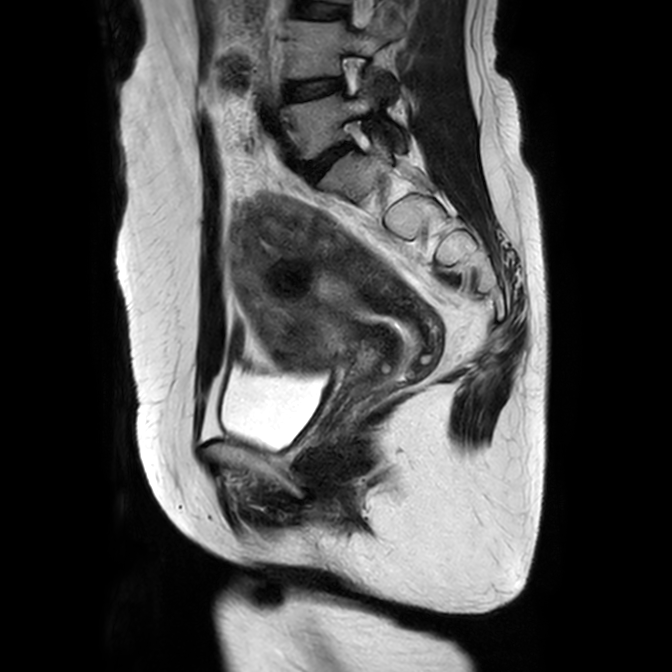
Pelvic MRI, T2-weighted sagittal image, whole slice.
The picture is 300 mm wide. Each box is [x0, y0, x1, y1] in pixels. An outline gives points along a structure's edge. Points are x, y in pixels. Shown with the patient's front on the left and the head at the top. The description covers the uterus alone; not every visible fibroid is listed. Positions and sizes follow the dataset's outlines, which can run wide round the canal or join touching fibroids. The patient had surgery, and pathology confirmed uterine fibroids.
Level: along the endocervical canal and up the endometrial canal. Anteverted uterus. At least two fibroids are seen. Fibroid 1: 27 x 24 mm, intramural/subserosal, in the anterior uterine body. Fibroid 2: 25 x 22 mm, in the anterior body, T2 hypointense to the myometrium. Fibroid 1 lies mostly within the myometrium and has a subserosal part. There are nabothian cysts, up to 5 mm.
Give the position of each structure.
The uterus with any fibroids is seen at outline 262,190 328,212 435,309 445,335 439,361 426,378 406,387 392,375 377,386 353,390 344,388 344,366 302,376 287,373 269,359 233,289 229,232 232,205.
Endometrial and endocervical canal: outline 321,270 335,271 350,282 358,297 373,311 414,322 422,342 417,356 406,369 405,378 398,380 393,375 400,342 389,323 365,324 341,318 320,307 316,284.
The endometrium lies at outline 260,238 266,244 276,247 277,251 280,253 278,258 274,259 270,253 266,252 264,246 258,242.
Fibroid 1 occupies outline 299,318 308,320 319,328 331,354 332,360 320,371 286,370 278,367 273,360 273,351 283,330 288,323.
Fibroid 2 lies at outline 279,257 306,257 314,266 315,281 311,290 294,304 273,298 264,287 266,271.
Nabothian cyst 1 is seen at box [381, 364, 390, 373].
Nabothian cyst 2 lies at box [420, 355, 430, 363].
Nabothian cyst 3: box [407, 371, 414, 378].